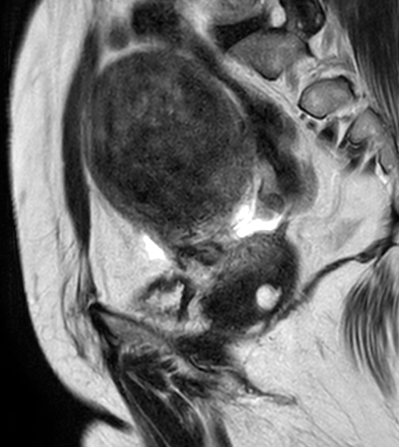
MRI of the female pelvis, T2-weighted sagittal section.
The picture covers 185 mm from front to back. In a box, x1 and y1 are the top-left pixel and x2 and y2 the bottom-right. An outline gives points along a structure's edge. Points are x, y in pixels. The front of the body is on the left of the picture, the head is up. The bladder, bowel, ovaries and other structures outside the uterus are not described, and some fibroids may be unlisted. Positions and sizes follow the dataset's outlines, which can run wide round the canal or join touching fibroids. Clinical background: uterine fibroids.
The plane lies through the lateral part of the uterus. A 77 x 64 mm intramural fibroid is seen. There is a nabothian cyst of 13 mm.
On this image:
- Uterus with any fibroids (part 1): outline 152,50 175,55 205,71 230,94 255,139 256,192 250,203 195,240 163,239 119,215 85,164 82,121 95,78 126,54
- Uterus with any fibroids (part 2): outline 257,235 277,239 288,249 292,261 289,292 273,312 250,327 219,326 205,317 201,294 231,243
- Fibroid: outline 138,71 180,75 202,87 230,115 240,148 240,179 227,200 194,213 149,216 133,207 97,168 96,109 109,85
- Nabothian cyst: outline 262,285 269,285 274,289 278,287 280,289 276,302 271,308 265,308 258,303 257,290